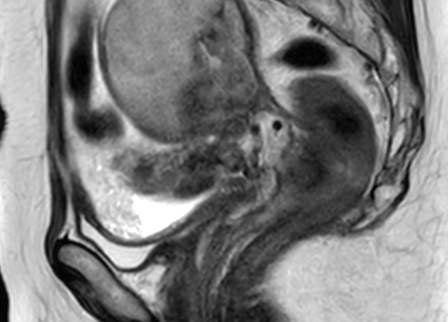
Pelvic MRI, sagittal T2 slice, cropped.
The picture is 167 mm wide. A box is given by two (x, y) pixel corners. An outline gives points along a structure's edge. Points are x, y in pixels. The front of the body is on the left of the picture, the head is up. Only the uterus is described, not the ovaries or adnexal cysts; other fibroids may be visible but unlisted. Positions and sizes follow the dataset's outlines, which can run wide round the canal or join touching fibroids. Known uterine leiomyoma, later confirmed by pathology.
Level: through the lateral part of the uterus, away from the endometrium.
The uterus with any fibroids is seen at box (132, 144)-(221, 195).